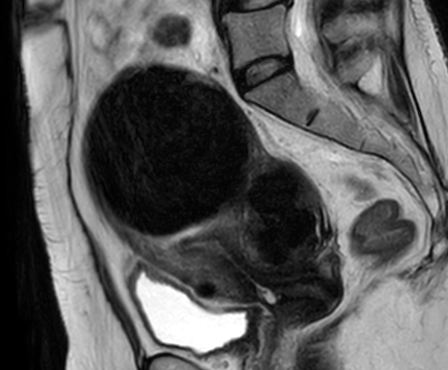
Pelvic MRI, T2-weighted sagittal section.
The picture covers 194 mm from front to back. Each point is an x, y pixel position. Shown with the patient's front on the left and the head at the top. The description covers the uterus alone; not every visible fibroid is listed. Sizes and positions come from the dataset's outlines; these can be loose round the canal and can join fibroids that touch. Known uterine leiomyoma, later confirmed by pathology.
The slice passes along the endocervical canal and up the endometrial canal. Two fibroids are recorded on this image. Fibroid 1: 11.7 x 7.3 cm, T2 hypointense to the myometrium. Fibroid 2: 10 x 7 mm, in the anterior body just above the isthmus. The endometrium is about 4 mm thick on this image. A 6 mm nabothian cyst is seen.
The myometrium lies at (190, 268).
Endocervical canal: (297, 290).
Fibroid 1: (167, 152).
Fibroid 2 is seen at (206, 290).
The nabothian cyst lies at (271, 298).